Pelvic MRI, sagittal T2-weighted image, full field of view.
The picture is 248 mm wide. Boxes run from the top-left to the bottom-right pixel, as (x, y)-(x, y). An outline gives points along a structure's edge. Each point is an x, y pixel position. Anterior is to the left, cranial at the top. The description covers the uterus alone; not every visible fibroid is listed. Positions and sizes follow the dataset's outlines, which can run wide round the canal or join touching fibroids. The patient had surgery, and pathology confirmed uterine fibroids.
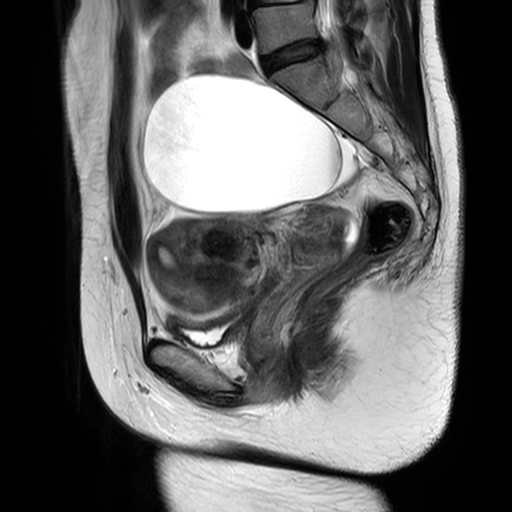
Findings: Level: through the body of the uterus and its endometrium. This slice shows at least three myomas. Myoma 1 at (223, 242): 2.2 x 1.9 cm, in the posterior body, T2 hypointense to the myometrium. Myoma 2 at (212, 278): 1.6 x 1.0 cm, T2 hypointense to the myometrium. Myoma 3 at (177, 300): 7 x 5 mm, in the anterior uterine body.
Impression: Uterine myomas; the largest on this image measures 2.2 x 1.9 cm.